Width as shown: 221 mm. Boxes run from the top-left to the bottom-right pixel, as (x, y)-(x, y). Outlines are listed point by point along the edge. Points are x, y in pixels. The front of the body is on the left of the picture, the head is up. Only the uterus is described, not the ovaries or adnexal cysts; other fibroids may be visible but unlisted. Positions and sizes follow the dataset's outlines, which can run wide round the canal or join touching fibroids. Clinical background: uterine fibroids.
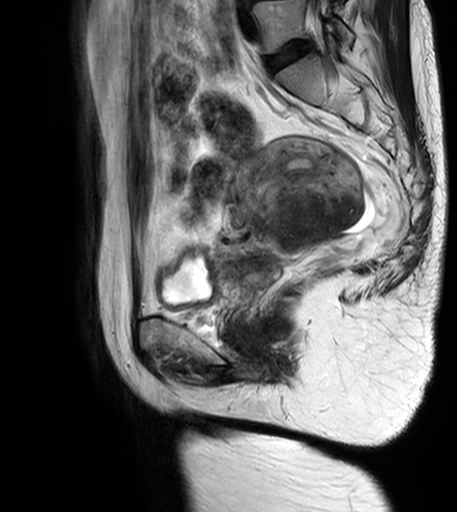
MRI of the pelvis, sagittal T2 slice.
This image runs through the endometrial canal. There is a 4.5 x 3.2 cm intramural/subserosal fibroid in the posterior uterine body. The distance from it to the endometrium is 8 mm. On T2 it is hypointense relative to the myometrium.